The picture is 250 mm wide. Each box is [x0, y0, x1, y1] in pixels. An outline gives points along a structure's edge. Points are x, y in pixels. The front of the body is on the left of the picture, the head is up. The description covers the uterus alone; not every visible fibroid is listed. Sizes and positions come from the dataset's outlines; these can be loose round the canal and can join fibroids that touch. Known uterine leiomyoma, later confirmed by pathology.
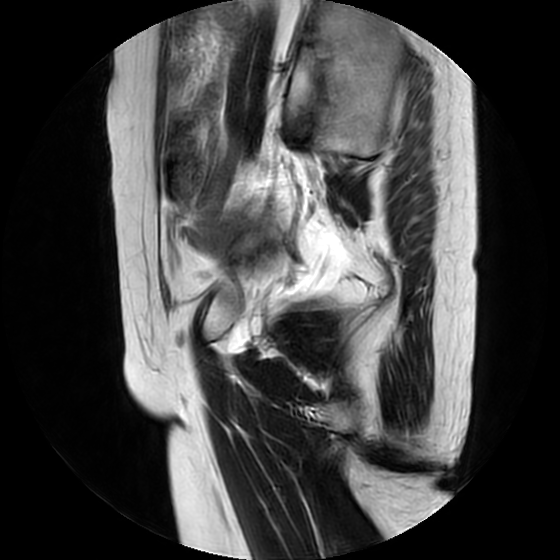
MRI of the uterus, sagittal T2-weighted image.
Level: through the lateral part of the uterus, away from the endometrium.
The uterus with any fibroids is seen at box [192, 211, 285, 276].